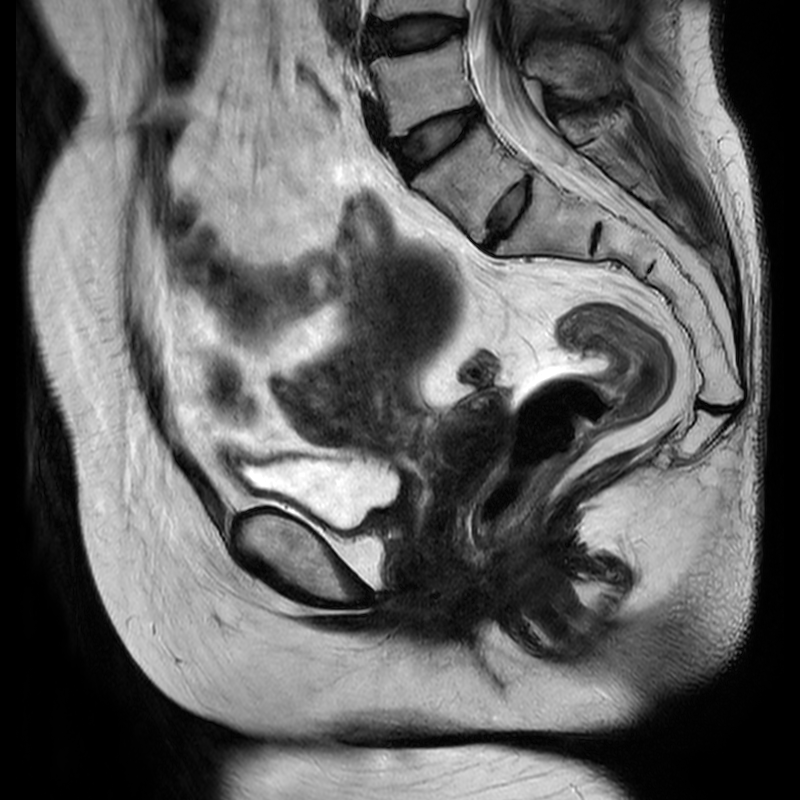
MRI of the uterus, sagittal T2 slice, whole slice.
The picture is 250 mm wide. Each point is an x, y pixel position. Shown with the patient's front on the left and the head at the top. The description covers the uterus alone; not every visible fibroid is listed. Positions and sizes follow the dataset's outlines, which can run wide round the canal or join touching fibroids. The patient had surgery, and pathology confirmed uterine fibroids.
This image runs through the lateral part of the uterus. A leiomyoma measures 38 x 30 mm. This slice cuts it off-center. On T2 it is hypointense relative to the myometrium.
The myometrium is seen at (341, 399).
Leiomyoma: (409, 300).